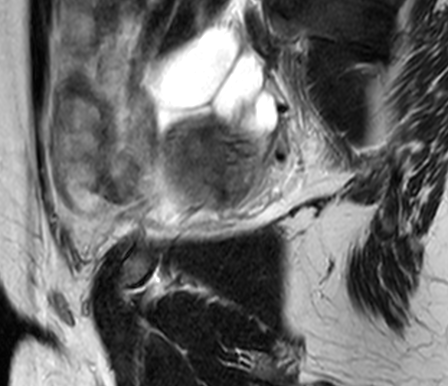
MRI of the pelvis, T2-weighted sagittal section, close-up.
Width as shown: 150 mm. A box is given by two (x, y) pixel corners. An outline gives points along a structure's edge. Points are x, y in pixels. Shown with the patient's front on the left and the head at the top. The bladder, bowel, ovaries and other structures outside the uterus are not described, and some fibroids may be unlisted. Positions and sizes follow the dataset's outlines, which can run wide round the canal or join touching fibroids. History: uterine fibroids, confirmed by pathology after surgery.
The plane lies through the myometrium, at the margin of the endometrial canal.
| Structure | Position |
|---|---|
| whole uterus | box (166, 115)-(251, 205) |
| endometrial canal | box (192, 140)-(199, 157) |